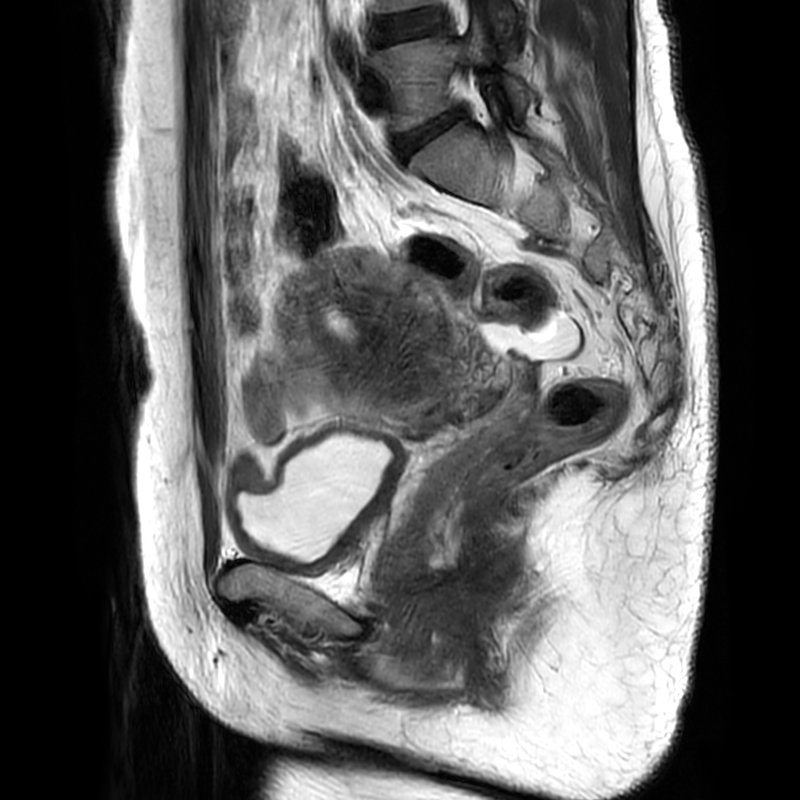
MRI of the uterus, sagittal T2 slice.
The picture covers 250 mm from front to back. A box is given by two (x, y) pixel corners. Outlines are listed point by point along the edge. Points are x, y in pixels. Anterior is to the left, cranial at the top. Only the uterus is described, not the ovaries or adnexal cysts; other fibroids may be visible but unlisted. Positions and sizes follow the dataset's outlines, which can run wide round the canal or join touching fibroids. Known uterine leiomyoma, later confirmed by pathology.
The plane lies through the body of the uterus and its endometrium.
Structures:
- Uterus: outline (339, 254) (380, 257) (428, 284) (497, 359) (500, 390) (491, 405) (466, 418) (396, 425) (332, 410) (300, 385) (280, 350) (274, 307) (282, 284) (307, 262)
- Endometrial canal: box (325, 308)-(356, 340)